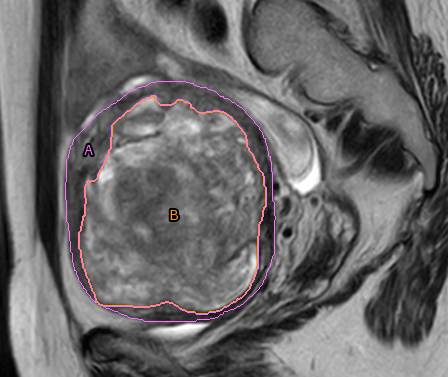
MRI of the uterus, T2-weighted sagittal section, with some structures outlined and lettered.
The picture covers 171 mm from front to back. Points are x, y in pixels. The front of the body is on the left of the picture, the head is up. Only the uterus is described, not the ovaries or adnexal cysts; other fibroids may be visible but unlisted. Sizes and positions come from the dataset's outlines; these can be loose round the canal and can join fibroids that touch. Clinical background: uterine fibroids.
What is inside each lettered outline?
A: myometrium
B: fibroid
The slice passes through the lateral part of the uterus. An 8.8 x 7.8 cm fibroid is seen. It has heterogeneous T2 signal.